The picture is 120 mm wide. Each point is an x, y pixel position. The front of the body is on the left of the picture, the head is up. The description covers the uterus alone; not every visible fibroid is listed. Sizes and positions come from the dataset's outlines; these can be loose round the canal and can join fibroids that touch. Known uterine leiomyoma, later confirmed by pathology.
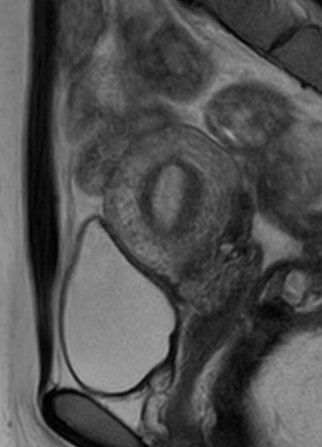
MRI of the female pelvis, sagittal T2 slice, cropped.
The plane lies through the endometrial canal. Two leiomyomas are recorded on this image. Leiomyoma 1: 11 x 7 mm, at the posterior isthmus, T2 hypointense to the myometrium. Leiomyoma 2: 6 x 5 mm, in the posterior body.
On this image:
- Myometrium: (212, 184)
- Endometrial canal: (168, 190)
- Leiomyoma 1: (234, 228)
- Leiomyoma 2: (246, 202)